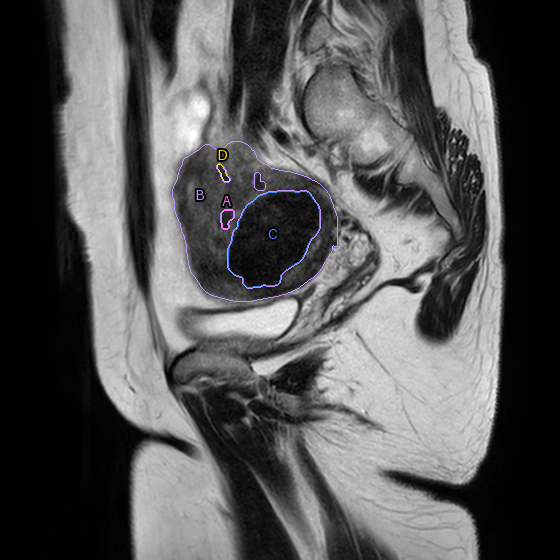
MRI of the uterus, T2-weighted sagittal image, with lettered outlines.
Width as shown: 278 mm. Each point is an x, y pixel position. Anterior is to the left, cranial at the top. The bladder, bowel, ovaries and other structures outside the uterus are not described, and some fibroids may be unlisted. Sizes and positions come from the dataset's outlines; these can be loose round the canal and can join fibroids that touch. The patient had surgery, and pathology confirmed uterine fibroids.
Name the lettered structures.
A: fibroid 2
B: myometrium
C: fibroid 1
D: fibroid 4
The slice passes through the lateral part of the uterus. Four fibroids are recorded on this image. Fibroid 1 at (273, 234): 5.7 x 3.8 cm, T2 hypointense to the myometrium. Fibroid 2 at (227, 215): 1.1 x 0.7 cm, intramural. Fibroid 3 at (259, 185): 9 x 5 mm, intramural. Fibroid 4 at (221, 169): 1.0 x 0.4 cm, intramural.